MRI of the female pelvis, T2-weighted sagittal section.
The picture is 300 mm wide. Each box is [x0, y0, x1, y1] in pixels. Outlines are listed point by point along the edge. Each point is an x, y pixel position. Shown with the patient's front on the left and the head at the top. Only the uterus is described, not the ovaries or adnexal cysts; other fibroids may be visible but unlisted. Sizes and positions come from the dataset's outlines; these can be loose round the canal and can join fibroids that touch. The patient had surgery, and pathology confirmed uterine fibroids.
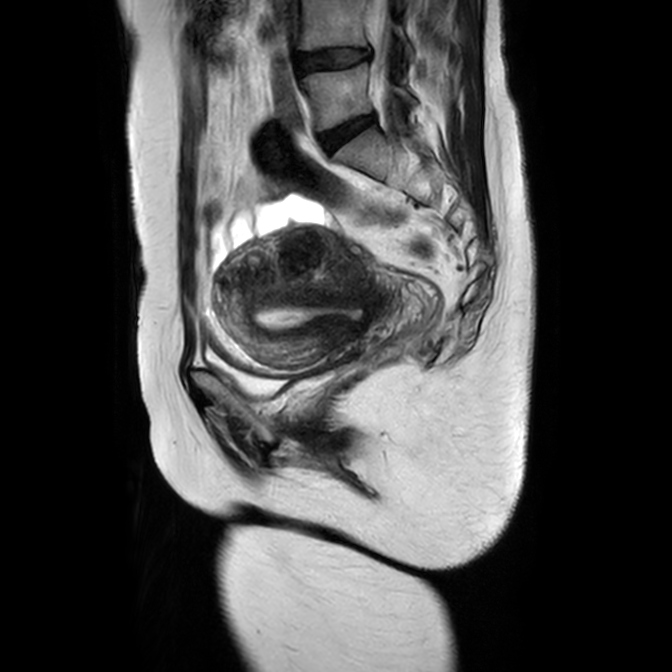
The plane lies through the endometrial canal. Three fibroids are recorded on this image. Fibroid 1 at (300, 253): 25 x 19 mm, intramural, in the posterior body, T2 hypointense to the myometrium. Fibroid 2 at (256, 270): 21 x 19 mm, at the posterior fundus. Fibroid 3 at (223, 283): 7 x 5 mm, intramural, in the posterior fundus. Endometrial thickness is about 9 mm here.